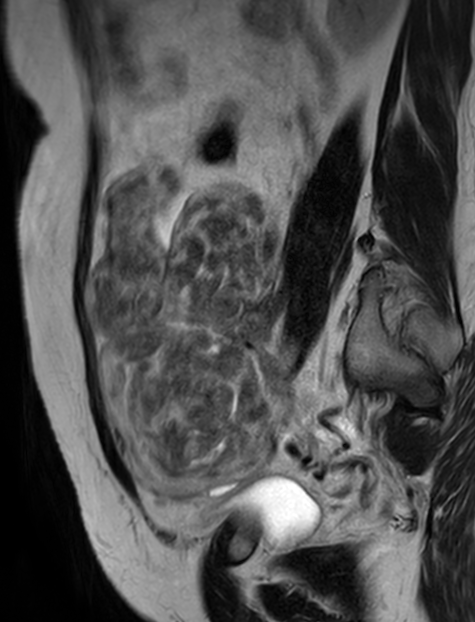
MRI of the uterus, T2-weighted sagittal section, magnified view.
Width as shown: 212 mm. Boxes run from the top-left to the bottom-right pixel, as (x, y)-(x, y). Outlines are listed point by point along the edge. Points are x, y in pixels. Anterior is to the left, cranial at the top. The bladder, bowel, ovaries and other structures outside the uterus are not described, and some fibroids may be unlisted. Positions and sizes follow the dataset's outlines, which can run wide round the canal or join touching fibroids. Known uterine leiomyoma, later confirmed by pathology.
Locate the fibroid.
Box (90, 154)-(290, 494).
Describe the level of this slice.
The plane lies through a fibroid, away from the endometrium.
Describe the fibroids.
There is a 153 x 87 mm fibroid. It has heterogeneous T2 signal.